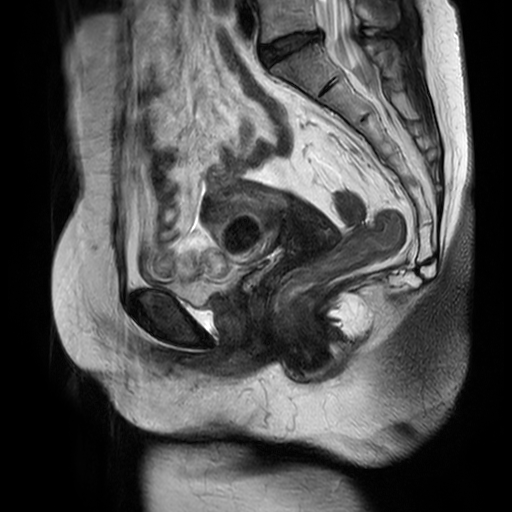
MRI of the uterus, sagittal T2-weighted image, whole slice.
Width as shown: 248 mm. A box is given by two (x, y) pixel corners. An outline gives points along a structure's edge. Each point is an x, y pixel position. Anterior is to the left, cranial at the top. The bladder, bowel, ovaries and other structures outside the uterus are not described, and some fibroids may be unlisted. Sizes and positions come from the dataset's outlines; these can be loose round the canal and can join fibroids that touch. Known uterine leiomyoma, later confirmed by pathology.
Findings: Level: through the myometrium, with the endometrium out of plane. There is a 22 x 17 mm fibroid. On T2 it is hypointense relative to the myometrium.
Positions:
- Uterus: box (202, 179)-(337, 262)
- Fibroid: box (224, 215)-(260, 254)
Impression: Uterine fibroid, 22 x 17 mm in this plane.